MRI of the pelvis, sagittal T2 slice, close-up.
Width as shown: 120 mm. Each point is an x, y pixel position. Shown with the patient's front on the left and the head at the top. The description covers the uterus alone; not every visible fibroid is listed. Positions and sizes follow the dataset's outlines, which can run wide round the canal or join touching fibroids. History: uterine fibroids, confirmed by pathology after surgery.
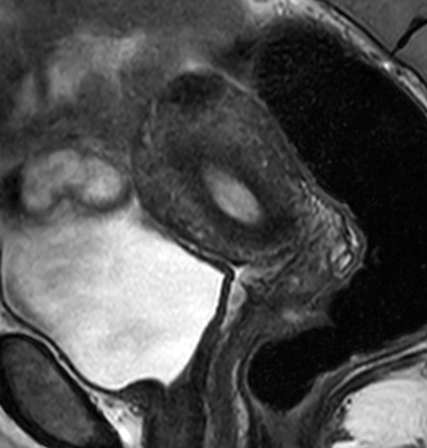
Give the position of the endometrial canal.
(231, 195).
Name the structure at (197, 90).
Myoma.
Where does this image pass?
This image runs through the body of the uterus and its endometrium.
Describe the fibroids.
A myoma in the posterior fundus at (197, 90) measures 20 x 12 mm. It is T2 hypointense to the myometrium.